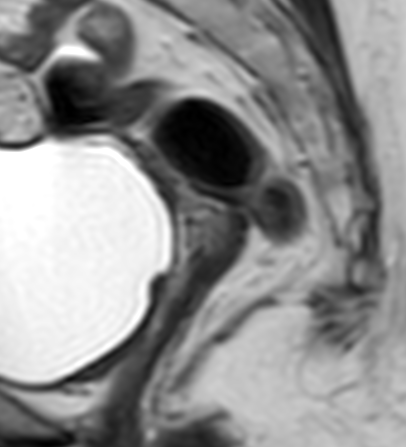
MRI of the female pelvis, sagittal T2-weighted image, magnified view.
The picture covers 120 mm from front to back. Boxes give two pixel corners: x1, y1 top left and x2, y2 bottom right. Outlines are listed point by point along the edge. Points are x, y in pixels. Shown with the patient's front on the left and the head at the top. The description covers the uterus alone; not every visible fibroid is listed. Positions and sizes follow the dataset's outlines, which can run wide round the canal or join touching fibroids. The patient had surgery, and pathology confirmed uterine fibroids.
Level: through the cervix, with little or none of the uterine body in plane.
The cervix occupies outline 183,198 200,210 212,210 236,222 236,248 231,258 219,262 205,262 193,253.